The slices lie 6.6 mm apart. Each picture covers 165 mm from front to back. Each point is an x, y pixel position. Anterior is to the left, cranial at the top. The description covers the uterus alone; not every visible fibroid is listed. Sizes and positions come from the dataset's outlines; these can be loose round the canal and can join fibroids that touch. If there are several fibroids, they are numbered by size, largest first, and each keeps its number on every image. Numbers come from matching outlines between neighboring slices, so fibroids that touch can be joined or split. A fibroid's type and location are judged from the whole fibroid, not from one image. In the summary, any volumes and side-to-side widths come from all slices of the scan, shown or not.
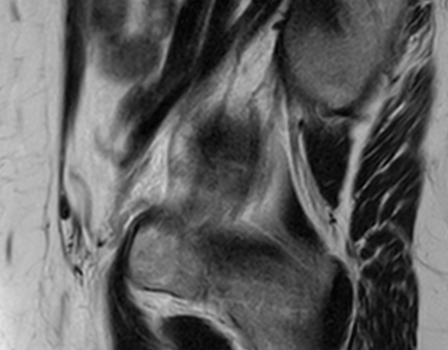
MRI of the uterus: 16 sagittal T2 slices, from the patient's right to left.
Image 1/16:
The slice passes through fibroid tissue at the edge of the uterus. One fibroid is recorded on this image. Fibroid 1: 2.5 x 2.0 cm, in the right lateral body, T2 hypointense to the myometrium. Points: fibroid 1 (224, 143).
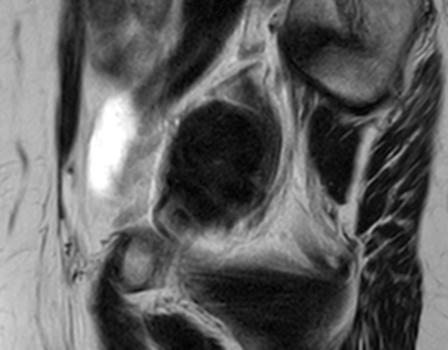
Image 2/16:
The slice passes through a fibroid, away from the endometrium. At least one fibroid is seen. Fibroid 1: 5.8 x 4.4 cm, in the right lateral body, T2 hypointense to the myometrium. Points: fibroid 1 (222, 169).
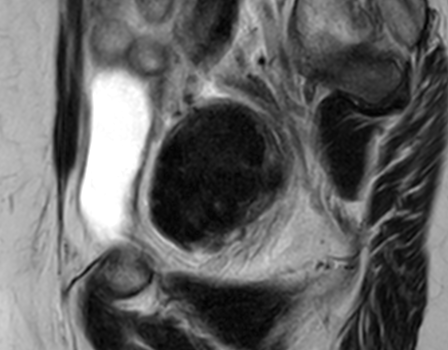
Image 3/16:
This image runs through fibroid tissue at the edge of the uterus. At least one fibroid is seen. Fibroid 1: 6.0 x 4.8 cm, in the right lateral body, T2 hypointense to the myometrium. Points: fibroid 1 (220, 171).
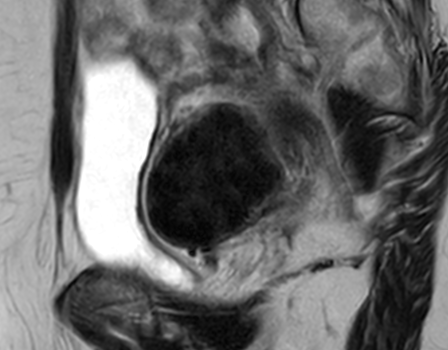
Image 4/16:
The slice passes through the right lateral part of the uterus. One fibroid is recorded on this image. Fibroid 1: 6.0 x 5.0 cm, in the right lateral uterine body, T2 hypointense to the myometrium. Points: myometrium (314, 185), fibroid 1 (214, 177).
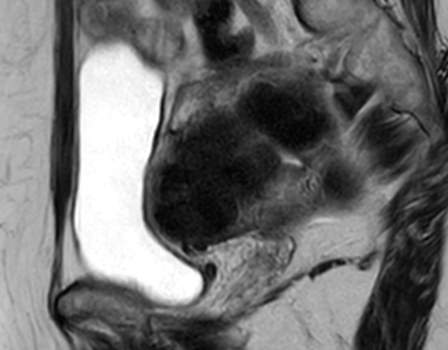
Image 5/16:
This image runs through the right lateral part of the uterus. At least three fibroids are seen. Fibroid 1: 5.3 x 4.1 cm, in the right lateral uterine body. Fibroid 4: 3.8 x 2.4 cm, intramural, in the anterior uterine body. Fibroid 7: 1.5 x 1.4 cm, at the fundus. All are hypointense to the myometrium on T2. Points: myometrium (294, 196), fibroid 1 (196, 203), fibroid 4 (296, 117), fibroid 7 (340, 181).
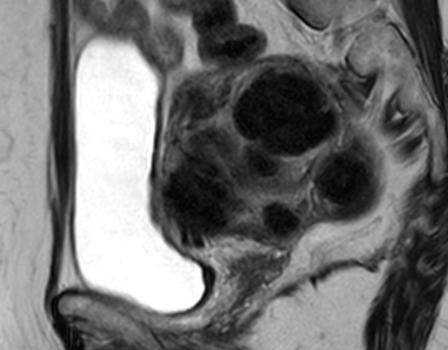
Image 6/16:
This image runs through the right lateral part of the uterus, away from the endometrium. This slice shows at least six fibroids. Fibroid 1: 4.5 x 2.7 cm, in the right lateral body. Fibroid 3: 2.6 x 1.6 cm, in the anterior body. Fibroid 4: 3.9 x 3.1 cm, intramural, in the anterior body. Fibroid 6: 1.4 x 1.1 cm, in the anterior body just above the isthmus. Fibroid 7: 2.3 x 2.0 cm, in the fundus. Fibroid 12: 1.5 x 1.2 cm, intramural, in the right lateral body. All are T2 hypointense to the myometrium. Points: myometrium (356, 134), fibroid 1 (199, 196), fibroid 3 (258, 169), fibroid 4 (288, 113), fibroid 6 (203, 108), fibroid 7 (345, 181), fibroid 12 (281, 222).
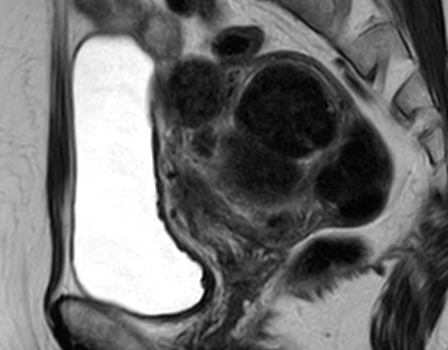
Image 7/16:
This image runs through the right lateral part of the uterus. At least six fibroids are seen. Fibroid 3: 3.5 x 2.5 cm, in the anterior uterine body. Fibroid 4: 3.9 x 3.2 cm, intramural, in the anterior body. Fibroid 6: 2.6 x 2.2 cm, intramural/subserosal, low in the anterior body, near the isthmus. Fibroid 7: 4.0 x 2.8 cm, in the fundus. Fibroid 12: 1.0 x 0.8 cm, intramural, in the right lateral uterine body. Fibroid 17: 1.3 x 1.0 cm, intramural, low in the anterior body, near the isthmus. All are hypointense to the myometrium on T2. Points: myometrium (188, 181), fibroid 3 (250, 171), fibroid 4 (286, 109), fibroid 6 (192, 93), fibroid 7 (355, 187), fibroid 12 (278, 224), fibroid 17 (203, 145).
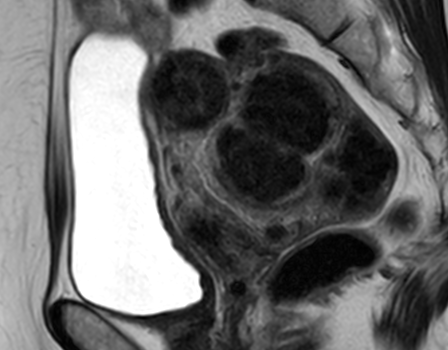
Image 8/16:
The plane lies through the myometrium beside the endometrial canal. At least five fibroids are seen. Fibroid 3: 3.7 x 2.4 cm, in the anterior uterine body, T2 hypointense to the myometrium. Fibroid 4: 3.6 x 3.0 cm, intramural, in the anterior uterine body, T2 hypointense to the myometrium. Fibroid 6: 3.2 x 2.9 cm, intramural/subserosal, low in the anterior body, near the isthmus, T2 hypointense to the myometrium. Fibroid 7: 3.3 x 2.6 cm, in the fundus, T2 hypointense to the myometrium. Fibroid 18: 9 x 7 mm, intramural, in the posterior body. Points: cervical stroma (228, 230), fibroid 3 (257, 169), fibroid 4 (286, 105), fibroid 6 (191, 91), fibroid 7 (364, 161), fibroid 18 (274, 234).
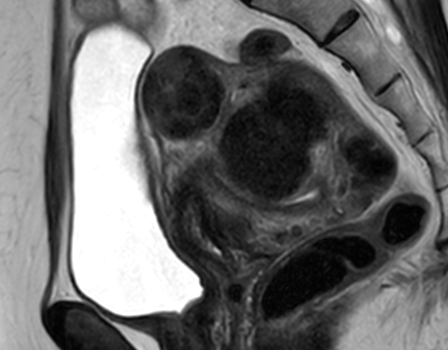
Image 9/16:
This image runs through the endometrial and endocervical canals. At least three fibroids are seen. Fibroid 3: 4.5 x 3.9 cm, in the anterior uterine body. Fibroid 6: 3.5 x 3.0 cm, intramural/subserosal, low in the anterior body, near the isthmus. Fibroid 7: 2.2 x 2.1 cm, at the fundus. All are hypointense to the myometrium on T2. Points: cervical stroma (242, 232), endometrium (310, 196), endocervical canal (192, 220), fibroid 3 (267, 145), fibroid 6 (183, 96), fibroid 7 (369, 165).
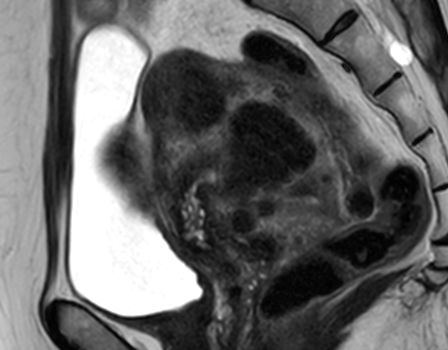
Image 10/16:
The plane lies along the endocervical canal and up the endometrial canal. This slice shows at least six fibroids. Fibroid 3: 3.8 x 3.5 cm, in the anterior body, T2 hypointense to the myometrium. Fibroid 6: 2.3 x 1.8 cm, intramural/subserosal, in the anterior body just above the isthmus, T2 hypointense to the myometrium. Fibroid 13: 1.4 x 1.1 cm, intramural, T2 hypointense to the myometrium. Fibroid 14: 1.0 x 0.8 cm, in the posterior body, T2 hypointense to the myometrium. Fibroid 15: 1.2 x 1.1 cm, intramural/subserosal, in the fundus, T2 hypointense to the myometrium. Fibroid 19: 7 x 6 mm, submucosal. Points: myometrium (177, 159), endocervical canal (192, 210), endometrium (313, 200), fibroid 3 (269, 147), fibroid 6 (204, 104), fibroid 13 (262, 249), fibroid 14 (243, 222), fibroid 15 (361, 203), fibroid 19 (266, 208).
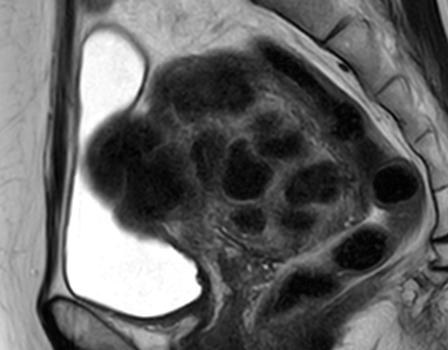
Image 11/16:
This image runs through the myometrium, with the endometrium out of plane. At least seven fibroids are seen. Fibroid 2: 4.2 x 3.4 cm, intramural/subserosal, in the left lateral body and isthmus. Fibroid 5: 2.2 x 1.7 cm, in the left lateral body. Fibroid 8: 2.3 x 1.7 cm, intramural, in the left lateral body just below the fundus. Fibroid 9: 3.3 x 2.4 cm, intramural/subserosal, in the anterior body just above the isthmus. Fibroid 10: 3.3 x 2.4 cm. Fibroid 14: 1.3 x 1.0 cm, in the posterior uterine body. Fibroid 16: 1.4 x 0.9 cm, intramural, high in the posterior body, near the fundus. All are T2 hypointense to the myometrium. Fibroid 2 bulges the serosal contour. Points: cervical stroma (204, 228), fibroid 2 (151, 188), fibroid 5 (289, 147), fibroid 8 (322, 181), fibroid 9 (220, 85), fibroid 10 (246, 176), fibroid 14 (251, 220), fibroid 16 (293, 220).
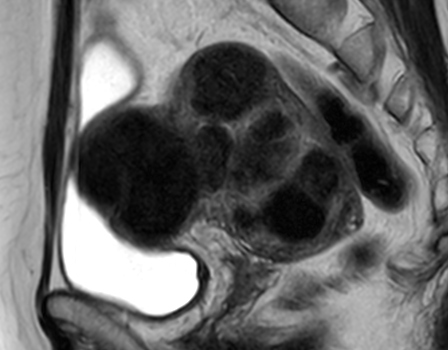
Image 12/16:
The slice passes through the left lateral part of the uterus, away from the endometrium. Five fibroids are recorded on this image. Fibroid 2: 6.0 x 5.2 cm, intramural/subserosal, in the left lateral body and isthmus, T2 hypointense to the myometrium. Fibroid 5: 3.5 x 1.9 cm, intramural, in the left lateral body, T2 hypointense to the myometrium. Fibroid 8: 3.8 x 2.5 cm, intramural, high in the left lateral body, near the fundus, T2 hypointense to the myometrium. Fibroid 9: 3.2 x 3.0 cm, intramural/subserosal, in the anterior body just above the isthmus, T2 hypointense to the myometrium. Fibroid 14: 9 x 7 mm, in the posterior body. Points: myometrium (176, 113), fibroid 2 (147, 180), fibroid 5 (273, 138), fibroid 8 (293, 215), fibroid 9 (230, 75), fibroid 14 (243, 220).
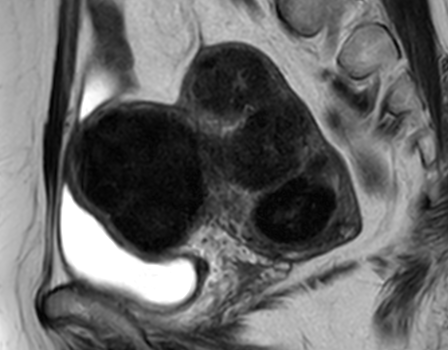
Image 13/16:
Level: through the left lateral part of the uterus. At least four fibroids are seen. Fibroid 2: 5.6 x 4.8 cm, intramural/subserosal, in the left lateral body and isthmus. Fibroid 5: 3.6 x 2.5 cm, intramural, in the left lateral body. Fibroid 8: 3.8 x 2.9 cm, intramural, high in the left lateral body, near the fundus. Fibroid 9: 3.0 x 2.6 cm, intramural/subserosal, in the anterior body just above the isthmus. All are hypointense to the myometrium on T2. Points: myometrium (230, 206), fibroid 2 (145, 171), fibroid 5 (262, 152), fibroid 8 (298, 212), fibroid 9 (232, 82).
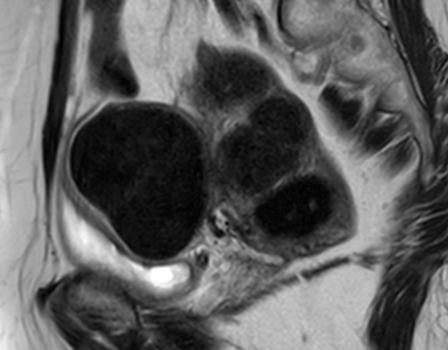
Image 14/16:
The slice passes through the left lateral part of the uterus. At least four fibroids are seen. Fibroid 2: 6.1 x 5.0 cm, intramural/subserosal, in the left lateral body and isthmus. Fibroid 5: 4.2 x 2.9 cm, intramural, in the left lateral body, reaching the serosa. Fibroid 8: 3.3 x 2.3 cm, intramural, high in the left lateral body, near the fundus. Fibroid 9: 2.5 x 1.8 cm, intramural/subserosal, low in the anterior body, near the isthmus. All are T2 hypointense to the myometrium. Points: myometrium (216, 122), fibroid 2 (143, 167), fibroid 5 (254, 159), fibroid 8 (304, 207), fibroid 9 (235, 78).
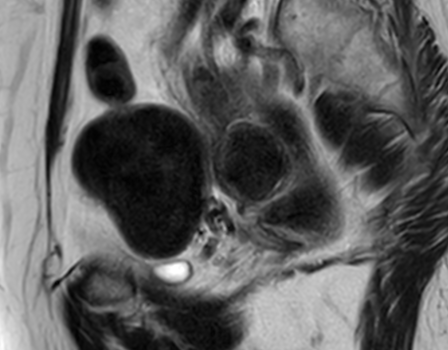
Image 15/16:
The plane lies through the left lateral part of the uterus, away from the endometrium. At least four fibroids are seen. Fibroid 2: 5.9 x 4.8 cm, intramural/subserosal, in the left lateral body and isthmus. Fibroid 5: 2.8 x 2.5 cm, intramural, in the left lateral body. Fibroid 8: 2.6 x 1.8 cm, intramural, in the left lateral body just below the fundus. Fibroid 11: 2.2 x 1.1 cm, intramural, in the left lateral uterine body. All are T2 hypointense to the myometrium. Points: myometrium (223, 101), fibroid 2 (147, 164), fibroid 5 (254, 163), fibroid 8 (306, 210), fibroid 11 (284, 122).
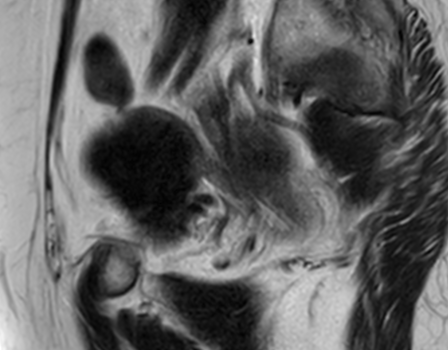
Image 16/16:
The plane lies through fibroid tissue at the edge of the uterus. At least one fibroid is seen. Fibroid 2: 4.3 x 4.2 cm, intramural/subserosal, in the left lateral body and isthmus, T2 hypointense to the myometrium. This slice cuts fibroid 2 off-center. Points: fibroid 2 (151, 164).
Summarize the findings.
Uterine size with any fibroids: about 10.1 x 8.8 x 10.6 cm, 440 mL. 19 fibroids are numbered. Fibroid 1, the largest (image 3): 6.0 x 4.8 x 4.0 cm, in the right lateral uterine body, T2 hypointense to the myometrium. Fibroid 2 (image 14): 6.1 x 5.0 x 4.0 cm, intramural/subserosal, in the left lateral body and isthmus, T2 hypointense to the myometrium. Fibroid 3 (image 9): 4.5 x 3.9 x 3.3 cm, in the anterior uterine body, T2 hypointense to the myometrium. The fibroids together take up about 253 mL.